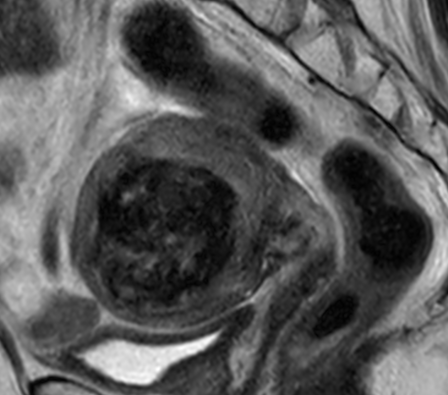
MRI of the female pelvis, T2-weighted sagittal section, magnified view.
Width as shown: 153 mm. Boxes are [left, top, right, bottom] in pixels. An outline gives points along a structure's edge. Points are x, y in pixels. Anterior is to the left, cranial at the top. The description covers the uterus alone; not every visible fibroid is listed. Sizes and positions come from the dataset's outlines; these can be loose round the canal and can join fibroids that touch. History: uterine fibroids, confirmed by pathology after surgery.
Findings: This image runs through the lateral part of the uterus, away from the endometrium. A fibroid measures 53 x 51 mm. It is hypointense to the myometrium on T2.
Impression: Uterine fibroid, 53 x 51 mm in this plane.